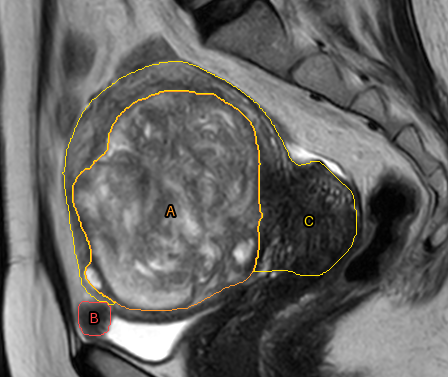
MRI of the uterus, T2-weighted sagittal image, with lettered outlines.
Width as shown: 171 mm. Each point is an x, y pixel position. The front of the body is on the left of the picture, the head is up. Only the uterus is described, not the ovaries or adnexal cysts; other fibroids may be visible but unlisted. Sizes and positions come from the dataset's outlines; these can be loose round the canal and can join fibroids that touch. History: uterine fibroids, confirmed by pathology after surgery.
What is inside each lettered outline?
A: fibroid 1
B: fibroid 2
C: myometrium
This image runs through the lateral part of the uterus. At least two fibroids are seen. Fibroid 1 at (171, 211): 88 x 76 mm, intramural/subserosal, heterogeneous T2 signal. Fibroid 2 at (94, 318): 15 x 15 mm, subserosal. Fibroid 1 bulges the serosal contour.